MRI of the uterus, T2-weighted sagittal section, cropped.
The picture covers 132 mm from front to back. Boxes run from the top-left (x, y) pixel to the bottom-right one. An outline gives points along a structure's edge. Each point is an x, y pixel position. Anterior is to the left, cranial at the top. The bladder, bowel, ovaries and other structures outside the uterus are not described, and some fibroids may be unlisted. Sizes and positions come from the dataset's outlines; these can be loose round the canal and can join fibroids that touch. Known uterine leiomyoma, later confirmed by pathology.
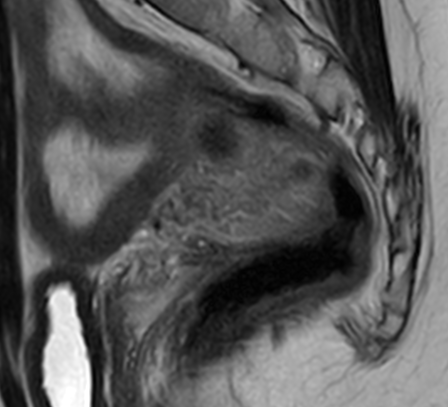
The plane lies through the lateral part of the uterus, away from the endometrium. An intramural/subserosal leiomyoma measures 2.1 x 1.6 cm. It lies mostly within the myometrium and has a subserosal part. It is hypointense to the myometrium on T2.
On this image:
- Uterus: box (114, 101) to (331, 295)
- Leiomyoma: box (185, 101) to (238, 161)